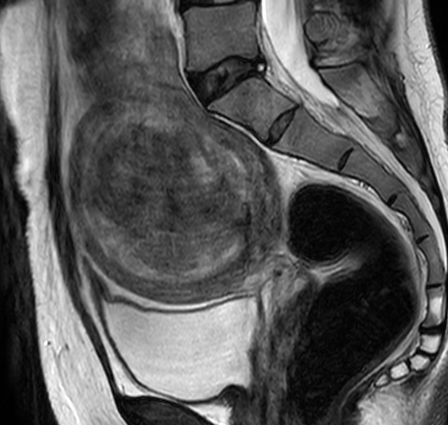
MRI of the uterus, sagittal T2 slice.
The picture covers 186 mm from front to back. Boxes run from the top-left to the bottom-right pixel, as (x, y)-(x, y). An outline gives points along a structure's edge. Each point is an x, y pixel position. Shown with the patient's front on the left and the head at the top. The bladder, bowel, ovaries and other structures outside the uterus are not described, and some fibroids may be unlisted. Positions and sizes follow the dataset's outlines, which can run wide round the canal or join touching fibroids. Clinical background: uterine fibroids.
This image runs through the lateral part of the uterus, away from the endometrium. A 7.8 x 6.6 cm leiomyoma is seen. It has heterogeneous T2 signal.
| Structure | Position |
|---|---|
| uterus with any fibroids | box (71, 99)-(279, 302) |
| leiomyoma | box (83, 111)-(252, 281) |